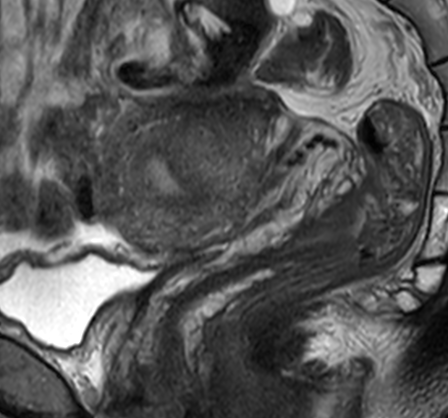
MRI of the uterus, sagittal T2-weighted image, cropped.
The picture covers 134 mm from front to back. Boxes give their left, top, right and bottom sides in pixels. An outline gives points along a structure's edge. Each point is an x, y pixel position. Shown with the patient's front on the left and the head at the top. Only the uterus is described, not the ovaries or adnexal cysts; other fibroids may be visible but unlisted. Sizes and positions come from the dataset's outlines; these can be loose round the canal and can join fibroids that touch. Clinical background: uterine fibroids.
Findings: This image runs through the endometrial canal. A 25 x 15 mm intramural fibroid is seen low in the posterior body, near the isthmus. It is about isointense to the myometrium on T2.
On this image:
- Uterus: outline (240, 83) (269, 89) (301, 128) (243, 217) (180, 248) (125, 235) (97, 196) (102, 149) (123, 101)
- Endometrial canal: outline (151, 156) (162, 157) (175, 183) (191, 196) (154, 193) (146, 178) (146, 167)
- Fibroid: outline (248, 110) (262, 112) (264, 130) (251, 149) (235, 162) (215, 162) (186, 144) (185, 133) (191, 125) (227, 122)
Impression: Intramural uterine fibroid, 25 x 15 mm in this plane.